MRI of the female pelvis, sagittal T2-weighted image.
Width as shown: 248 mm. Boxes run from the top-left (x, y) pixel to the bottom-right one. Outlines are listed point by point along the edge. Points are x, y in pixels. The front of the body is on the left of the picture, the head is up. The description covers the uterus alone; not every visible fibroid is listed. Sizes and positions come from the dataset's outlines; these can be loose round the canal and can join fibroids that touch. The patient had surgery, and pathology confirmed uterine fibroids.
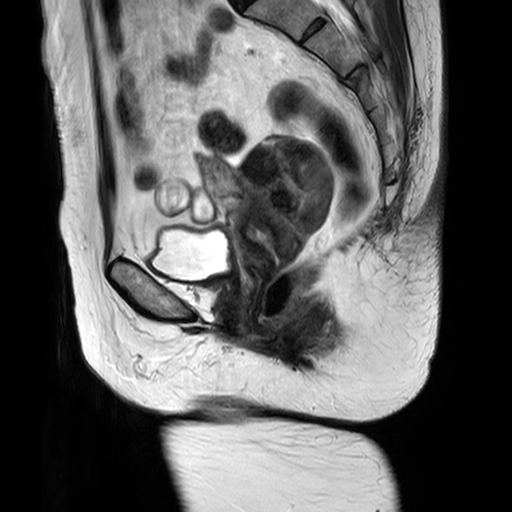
Findings: Level: through the endocervical canal, with the endometrium out of plane. A 52 x 37 mm fibroid is seen. It is heterogeneous on T2, with areas of lower and higher signal.
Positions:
- Uterus: outline 272,136 307,140 322,151 331,173 332,200 321,228 302,234 296,247 261,277 241,258 233,226 206,191 195,153 219,158 235,169 249,149
- Endocervical canal: outline 249,222 262,225 269,230 273,240 273,249 278,258 277,262 275,256 262,242 259,242 247,235 246,230
- Fibroid: outline 272,136 307,140 324,155 332,178 332,200 323,225 312,234 300,233 282,217 268,194 238,171 249,149
Impression: Uterine fibroid, 52 x 37 mm in this plane.